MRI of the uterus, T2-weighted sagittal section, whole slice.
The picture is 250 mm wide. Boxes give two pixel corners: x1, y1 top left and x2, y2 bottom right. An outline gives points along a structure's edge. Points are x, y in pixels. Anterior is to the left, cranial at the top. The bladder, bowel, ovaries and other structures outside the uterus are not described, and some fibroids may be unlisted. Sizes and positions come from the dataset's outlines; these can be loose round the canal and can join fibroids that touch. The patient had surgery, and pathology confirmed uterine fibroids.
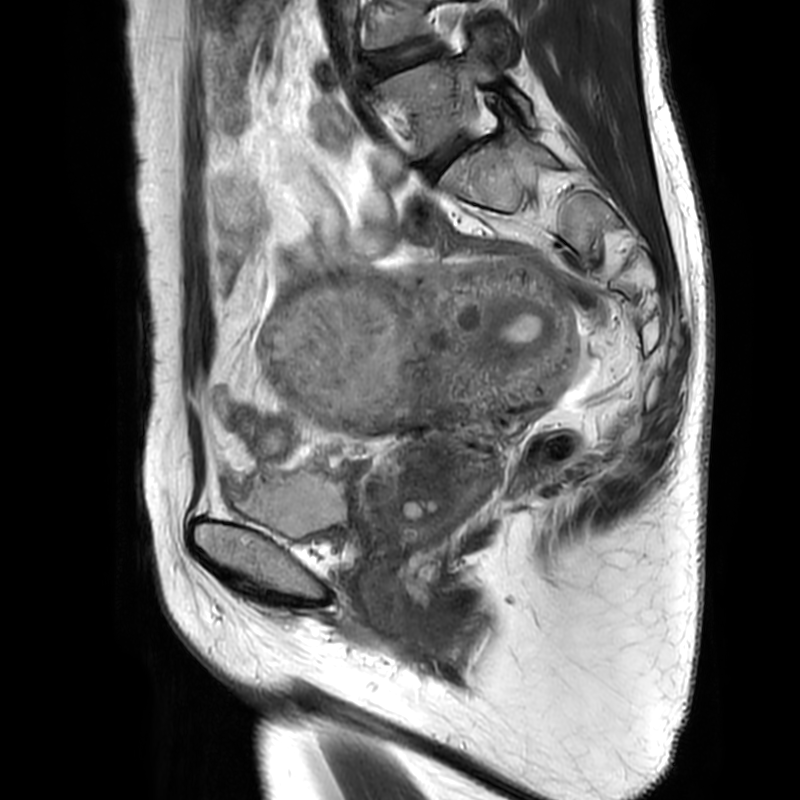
The slice passes through the endometrial canal. At least three fibroids are seen. Fibroid 1 at (343, 352): 4.5 x 4.0 cm, in the anterior body just above the isthmus. Fibroid 2 at (469, 316): 9 x 8 mm, intramural, high in the anterior body, near the fundus. Fibroid 3 at (438, 339): 7 x 5 mm, intramural, in the anterior body. This slice cuts fibroid 1 off-center. There are nabothian cysts, up to 6 mm.